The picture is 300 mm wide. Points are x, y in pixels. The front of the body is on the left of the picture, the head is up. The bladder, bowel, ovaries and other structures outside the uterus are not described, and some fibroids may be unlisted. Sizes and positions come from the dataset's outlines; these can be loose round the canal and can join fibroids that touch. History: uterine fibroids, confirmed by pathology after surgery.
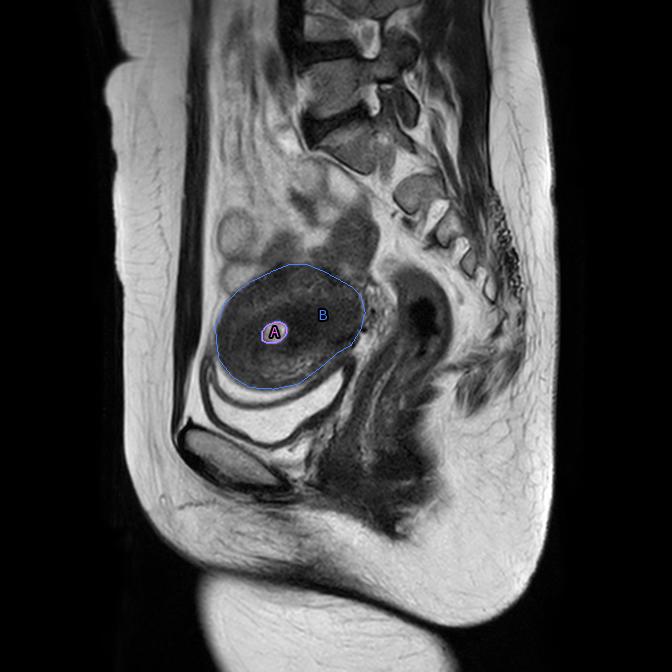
Pelvic MRI, T2-weighted sagittal image, with lettered outlines.
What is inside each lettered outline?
A: endometrium
B: myometrium
Level: through the body of the uterus and its endometrium.